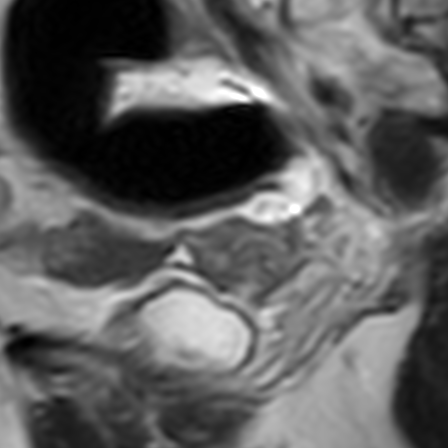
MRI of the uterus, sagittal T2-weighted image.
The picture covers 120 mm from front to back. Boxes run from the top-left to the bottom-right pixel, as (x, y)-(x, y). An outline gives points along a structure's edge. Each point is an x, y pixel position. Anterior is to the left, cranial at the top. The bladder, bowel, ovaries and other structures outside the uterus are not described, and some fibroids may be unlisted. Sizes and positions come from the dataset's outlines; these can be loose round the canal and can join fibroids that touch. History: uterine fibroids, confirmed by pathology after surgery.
Level: through the lateral part of the uterus, away from the endometrium.
[{"name": "uterus with any fibroids", "at": "outline (235, 218) (254, 226) (297, 223) (297, 246) (268, 285) (223, 285) (198, 266) (184, 243) (184, 235)"}]